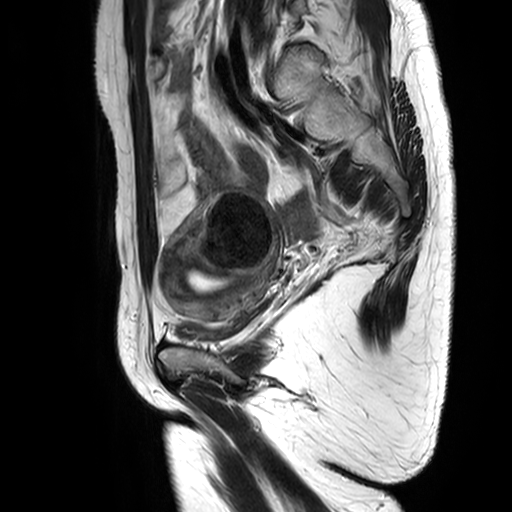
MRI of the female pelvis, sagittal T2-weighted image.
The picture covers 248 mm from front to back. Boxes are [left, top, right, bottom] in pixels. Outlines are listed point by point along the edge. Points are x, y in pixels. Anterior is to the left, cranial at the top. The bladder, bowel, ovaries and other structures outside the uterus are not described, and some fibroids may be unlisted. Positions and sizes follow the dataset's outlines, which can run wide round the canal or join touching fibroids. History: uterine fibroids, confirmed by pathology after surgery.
The slice passes through the endometrial canal. There is a 3.9 x 3.7 cm fibroid in the posterior body just above the isthmus. It is T2 hypointense to the myometrium.
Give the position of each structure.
Uterus: box [158, 189, 280, 320].
The endometrial canal occupies box [186, 268, 237, 295].
Fibroid: box [200, 193, 271, 268].